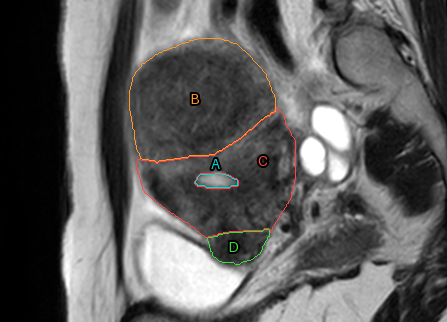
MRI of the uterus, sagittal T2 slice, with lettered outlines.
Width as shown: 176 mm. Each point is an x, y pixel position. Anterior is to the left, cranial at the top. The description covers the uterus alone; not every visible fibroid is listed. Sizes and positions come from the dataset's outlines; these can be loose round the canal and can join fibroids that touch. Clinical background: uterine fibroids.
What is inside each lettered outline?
A: endometrial canal
B: fibroid 1
C: myometrium
D: fibroid 2
This image runs through the body of the uterus and its endometrium. At least two fibroids are seen. Fibroid 1 at (197, 98): 6.0 x 4.6 cm, in the posterior body and fundus, T2 isointense to the myometrium. Fibroid 2 at (235, 247): 2.5 x 1.3 cm, subserosal, off the anterior body.